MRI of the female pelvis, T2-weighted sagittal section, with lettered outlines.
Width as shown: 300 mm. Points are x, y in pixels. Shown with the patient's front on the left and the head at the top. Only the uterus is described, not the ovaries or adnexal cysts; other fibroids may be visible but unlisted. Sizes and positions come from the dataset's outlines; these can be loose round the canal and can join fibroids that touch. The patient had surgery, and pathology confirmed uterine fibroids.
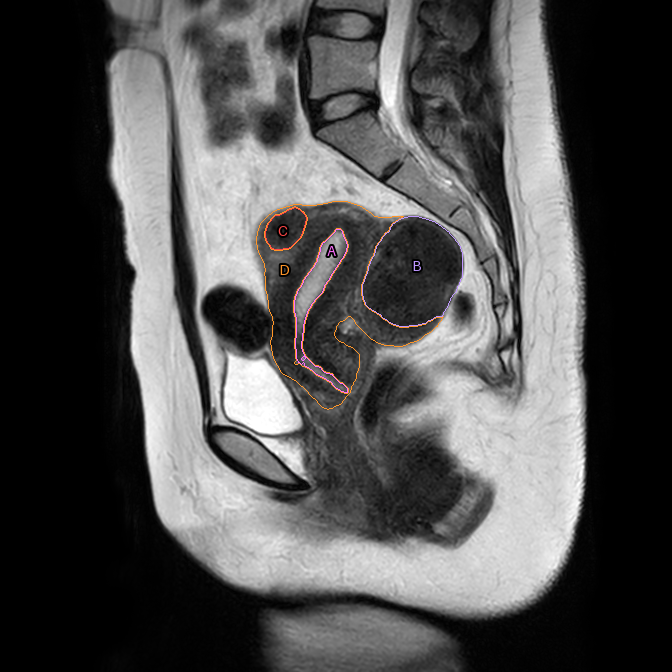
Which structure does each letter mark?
A: endometrial and endocervical canal
B: fibroid 1
C: fibroid 2
D: myometrium and cervical stroma
The plane lies through the endometrial and endocervical canals. This slice shows at least two fibroids. Fibroid 1 at (417, 266): 5.0 x 4.4 cm, intramural/subserosal, in the posterior body and fundus. Fibroid 2 at (283, 231): 2.2 x 1.5 cm, intramural, high in the anterior body, near the fundus. Both are hypointense to the myometrium on T2.